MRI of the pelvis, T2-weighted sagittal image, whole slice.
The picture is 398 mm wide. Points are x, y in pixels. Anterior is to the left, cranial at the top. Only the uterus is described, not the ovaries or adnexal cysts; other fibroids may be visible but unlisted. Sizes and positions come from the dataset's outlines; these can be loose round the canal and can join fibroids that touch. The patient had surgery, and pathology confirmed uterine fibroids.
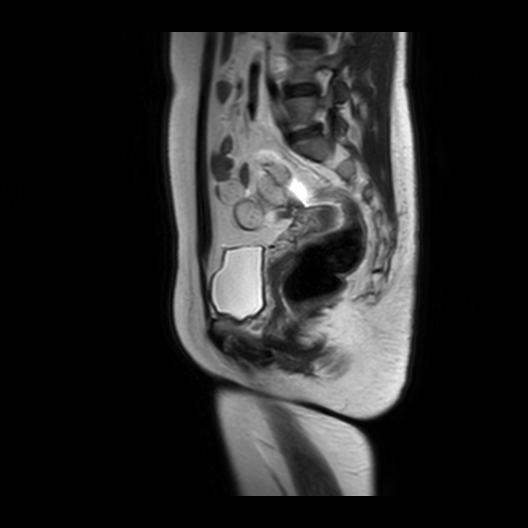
The plane lies through the lateral part of the uterus.
[{"name": "myometrium", "at": "(316, 219)"}]